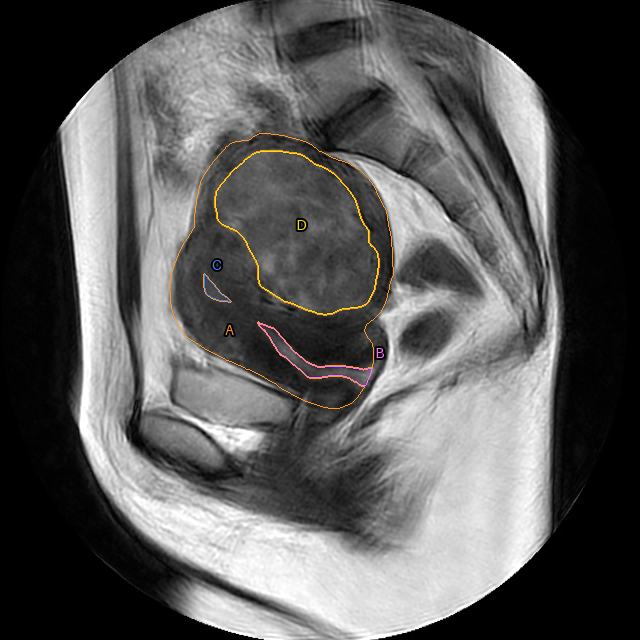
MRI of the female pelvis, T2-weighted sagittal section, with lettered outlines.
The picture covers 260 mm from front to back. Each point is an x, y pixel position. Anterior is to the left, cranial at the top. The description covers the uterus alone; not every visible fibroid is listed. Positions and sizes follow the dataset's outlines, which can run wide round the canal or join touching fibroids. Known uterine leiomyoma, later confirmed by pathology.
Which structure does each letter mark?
A: myometrium and cervical stroma
B: endometrial and endocervical canal
C: endometrium
D: fibroid
This image runs along the endocervical canal and up the endometrial canal. The uterus is anteverted. An intramural fibroid in the posterior uterine body measures 7.7 x 5.3 cm. It has intermediate T2 signal.